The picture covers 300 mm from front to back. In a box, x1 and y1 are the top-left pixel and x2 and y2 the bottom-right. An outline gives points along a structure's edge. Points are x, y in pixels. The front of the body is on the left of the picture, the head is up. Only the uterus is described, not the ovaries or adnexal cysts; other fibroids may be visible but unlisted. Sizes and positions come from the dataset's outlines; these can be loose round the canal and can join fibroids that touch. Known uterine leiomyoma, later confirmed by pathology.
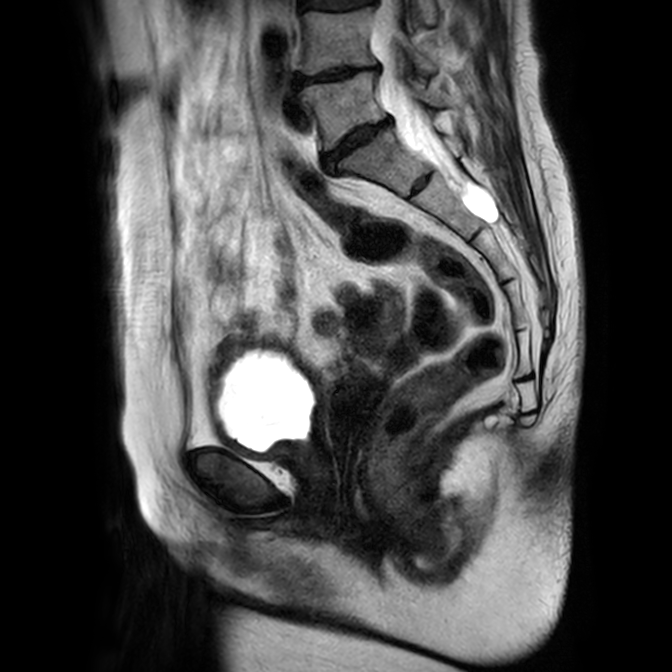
MRI of the pelvis, T2-weighted sagittal section, full field of view.
The plane lies through the lateral part of the uterus. There is a 1.7 x 1.3 cm intramural/subserosal fibroid. It lies mostly within the myometrium and has a subserosal part. It is T2 hypointense to the myometrium.
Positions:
- Uterus with any fibroids (part 1): box x1=347 y1=290 x2=401 y2=351
- Uterus with any fibroids (part 2): box x1=329 y1=371 x2=378 y2=434
- Fibroid: box x1=347 y1=295 x2=377 y2=326